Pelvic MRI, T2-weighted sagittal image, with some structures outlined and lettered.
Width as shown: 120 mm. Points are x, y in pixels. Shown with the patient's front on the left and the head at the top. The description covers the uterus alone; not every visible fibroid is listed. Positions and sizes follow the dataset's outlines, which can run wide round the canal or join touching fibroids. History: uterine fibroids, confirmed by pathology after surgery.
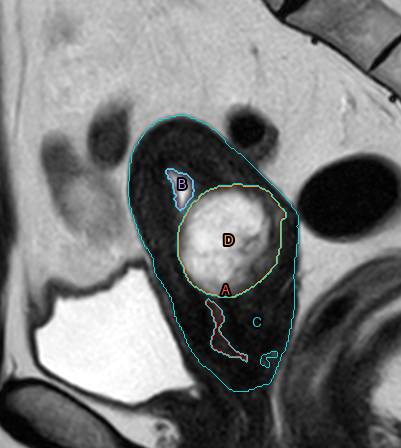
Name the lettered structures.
A: endocervical canal
B: endometrium
C: myometrium and cervical stroma
D: fibroid
The slice passes through the endometrial and endocervical canals. A 36 x 31 mm fibroid is seen. It is heterogeneous on T2, with areas of lower and higher signal.